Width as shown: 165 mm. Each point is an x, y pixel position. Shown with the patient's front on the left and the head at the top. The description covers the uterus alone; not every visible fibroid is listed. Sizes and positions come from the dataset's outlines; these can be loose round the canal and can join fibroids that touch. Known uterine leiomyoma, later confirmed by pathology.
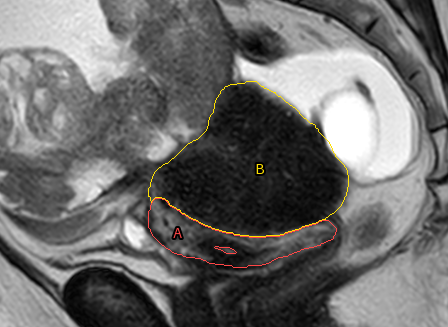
MRI of the female pelvis, sagittal T2-weighted image, with some structures outlined and lettered.
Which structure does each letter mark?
A: myometrium
B: myoma
The plane lies through the canal at the isthmus. There is a 7.4 x 5.8 cm subserosal myoma. It is T2 hypointense to the myometrium.